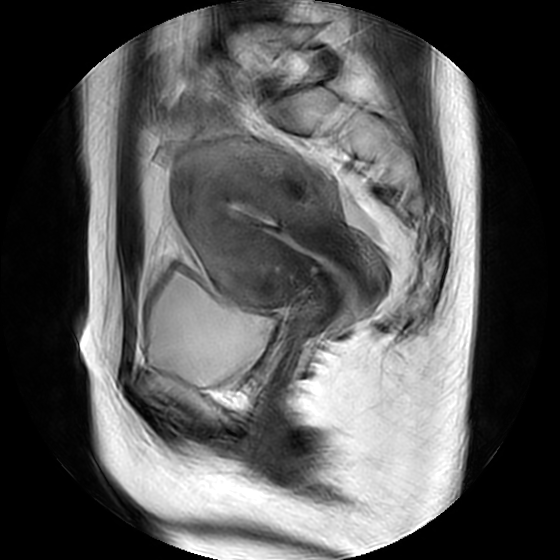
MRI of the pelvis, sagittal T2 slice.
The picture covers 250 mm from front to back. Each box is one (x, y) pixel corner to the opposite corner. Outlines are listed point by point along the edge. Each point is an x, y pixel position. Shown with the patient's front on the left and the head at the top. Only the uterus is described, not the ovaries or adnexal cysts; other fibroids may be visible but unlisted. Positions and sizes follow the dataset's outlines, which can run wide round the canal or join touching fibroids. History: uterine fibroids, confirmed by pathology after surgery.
The slice passes through the endometrial and endocervical canals. Anteverted uterus. The uterus is 113 x 74 mm on this image, leiomyomas included. Two leiomyomas are recorded on this image. Leiomyoma 1: 11 x 10 mm, in the posterior body, T2 hypointense to the myometrium. Leiomyoma 2: 8 x 6 mm, intramural, in the anterior body just above the isthmus. Leiomyoma 1 is larger on neighboring slices.
Structures:
- Whole uterus: outline 229,135 286,146 334,175 344,222 372,242 388,274 386,290 363,314 341,314 310,331 293,319 289,303 244,306 212,287 173,216 169,170 179,149
- Endometrial and endocervical canal: outline 230,202 247,204 264,211 279,222 300,247 327,257 346,269 365,298 365,312 357,317 344,317 342,313 343,294 328,268 314,257 295,250 283,239 225,212 223,206
- Leiomyoma 1: box (284, 181) to (306, 200)
- Leiomyoma 2: box (261, 282) to (277, 295)